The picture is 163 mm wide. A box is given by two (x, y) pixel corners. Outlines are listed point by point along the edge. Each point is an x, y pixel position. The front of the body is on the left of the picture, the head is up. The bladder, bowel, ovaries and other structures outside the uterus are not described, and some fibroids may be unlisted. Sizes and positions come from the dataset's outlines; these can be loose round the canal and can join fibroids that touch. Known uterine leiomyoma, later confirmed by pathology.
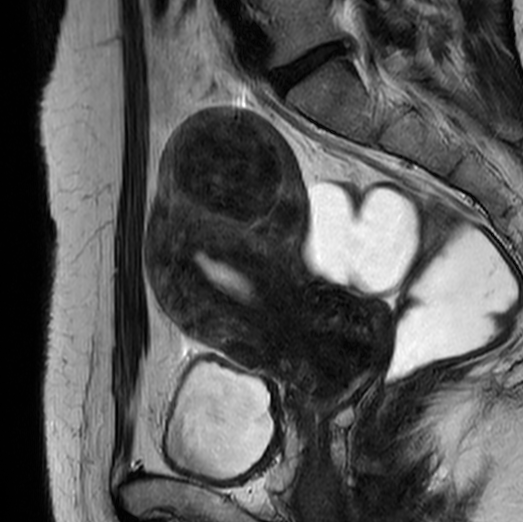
MRI of the pelvis, sagittal T2 slice, close-up.
The plane lies through the endometrial canal. Two myomas are recorded on this image. Myoma 1 at (228, 169): 35 x 30 mm, intramural, in the posterior fundus. Myoma 2 at (286, 214): 10 x 8 mm, intramural, in the posterior uterine body. Both are T2 hypointense to the myometrium. Myoma 1 lies 12 mm from the endometrium.